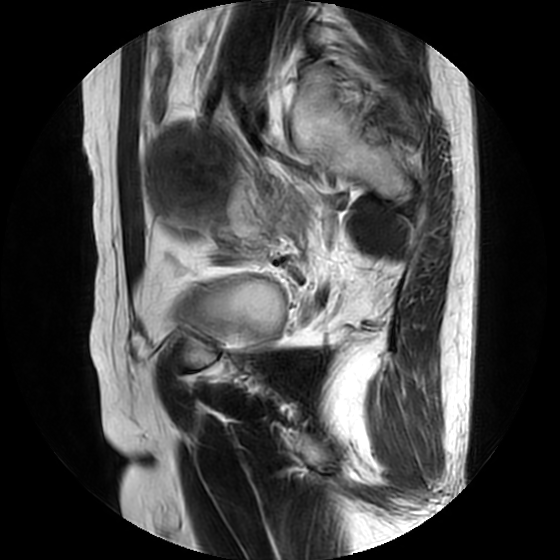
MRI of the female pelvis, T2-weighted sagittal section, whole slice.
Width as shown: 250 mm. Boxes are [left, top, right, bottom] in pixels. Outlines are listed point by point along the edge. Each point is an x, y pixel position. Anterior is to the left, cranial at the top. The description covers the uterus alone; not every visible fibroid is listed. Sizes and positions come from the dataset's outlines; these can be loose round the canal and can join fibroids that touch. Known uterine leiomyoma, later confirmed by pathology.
The plane lies through the lateral part of the uterus, away from the endometrium. There is a 33 x 26 mm fibroid. It is larger on neighboring slices. On T2 it is hypointense relative to the myometrium.